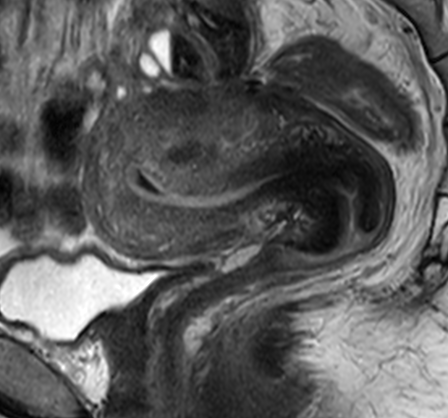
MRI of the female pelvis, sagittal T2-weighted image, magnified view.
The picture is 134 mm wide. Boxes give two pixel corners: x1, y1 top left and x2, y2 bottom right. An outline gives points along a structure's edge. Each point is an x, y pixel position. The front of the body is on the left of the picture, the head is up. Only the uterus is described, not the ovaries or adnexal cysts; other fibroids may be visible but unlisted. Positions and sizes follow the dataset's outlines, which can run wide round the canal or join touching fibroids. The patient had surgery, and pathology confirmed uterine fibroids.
Findings: This image runs along the endocervical canal and up the endometrial canal. The uterus lies anteverted. There is an 11 x 8 mm intramural fibroid in the posterior uterine body. It is T2 hypointense to the myometrium. The endometrium is about 4 mm thick on this image.
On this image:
- Whole uterus: box x1=84 y1=81 x2=386 y2=259
- Endometrial canal: outline 131,162 139,162 159,183 175,194 196,198 225,194 232,190 249,188 264,175 278,175 264,178 243,196 230,199 222,206 183,207 147,199 130,188 125,178 125,169
- Endocervical canal: box x1=327 y1=176 x2=361 y2=243
- Fibroid: box x1=170 y1=141 x2=203 y2=166
Impression: Intramural uterine fibroid, 11 x 8 mm in this plane.